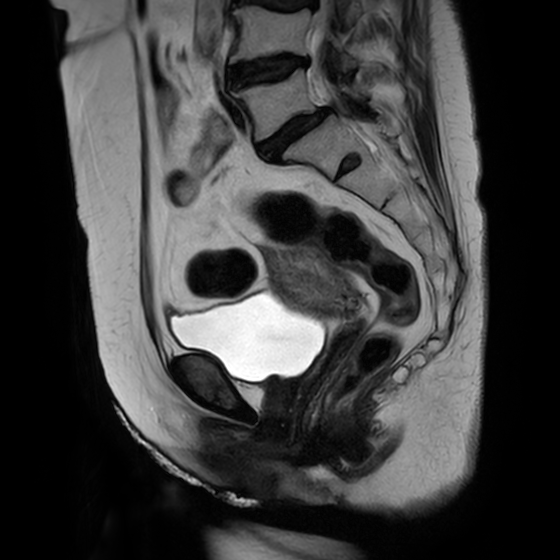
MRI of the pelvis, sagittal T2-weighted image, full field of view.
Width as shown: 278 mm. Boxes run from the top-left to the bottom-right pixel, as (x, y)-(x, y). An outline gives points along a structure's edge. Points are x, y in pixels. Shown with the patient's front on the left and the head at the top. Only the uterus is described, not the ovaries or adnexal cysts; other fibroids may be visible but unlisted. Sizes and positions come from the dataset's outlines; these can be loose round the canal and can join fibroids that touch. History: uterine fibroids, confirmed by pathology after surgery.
This image runs through the lateral part of the uterus, away from the endometrium.
Uterus: box (253, 243)-(371, 322).